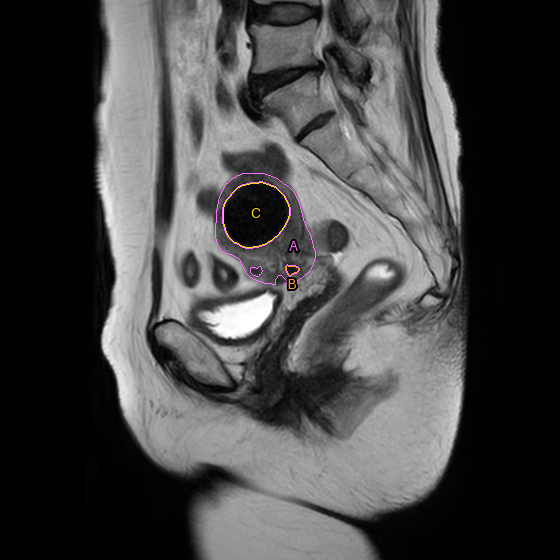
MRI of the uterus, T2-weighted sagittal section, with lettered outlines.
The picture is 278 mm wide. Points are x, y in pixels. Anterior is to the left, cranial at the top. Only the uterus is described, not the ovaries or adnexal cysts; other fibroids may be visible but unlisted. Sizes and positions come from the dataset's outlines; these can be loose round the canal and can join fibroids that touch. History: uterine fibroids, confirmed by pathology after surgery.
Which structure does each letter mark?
A: myometrium
B: leiomyoma 2
C: leiomyoma 1
This image runs through the lateral part of the uterus, away from the endometrium. This slice shows at least four leiomyomas. Leiomyoma 1 at (256, 213): 35 x 31 mm, intramural, T2 hypointense to the myometrium. Leiomyoma 2 at (290, 270): 7 x 6 mm, intramural. Leiomyoma 3 at (254, 271): 6 x 5 mm. Leiomyoma 4 at (280, 280): 6 x 5 mm, intramural/subserosal.